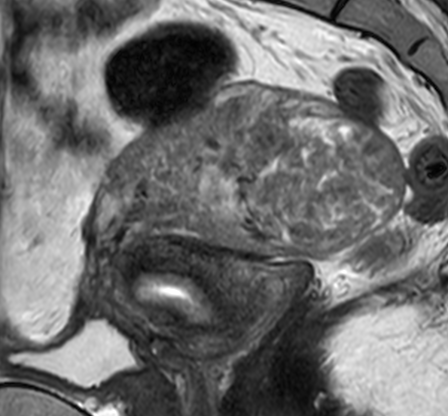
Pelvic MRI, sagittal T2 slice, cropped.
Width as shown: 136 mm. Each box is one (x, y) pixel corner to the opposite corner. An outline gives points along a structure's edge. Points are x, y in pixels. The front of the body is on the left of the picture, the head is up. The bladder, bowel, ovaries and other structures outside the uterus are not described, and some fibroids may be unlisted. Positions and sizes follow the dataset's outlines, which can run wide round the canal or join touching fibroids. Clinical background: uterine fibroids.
This image runs through the cervix and its canal but beside the endometrium. There is a 5.7 x 4.8 cm intramural/subserosal leiomyoma.
Structures:
- Uterus with any fibroids: outline 241,84 317,98 386,136 402,161 404,188 395,213 360,241 326,258 274,256 280,289 261,329 226,356 197,357 148,338 91,290 84,279 84,221 110,162 137,134
- Endocervical canal: outline 145,274 174,274 188,277 209,298 213,307 213,317 204,322 194,322 185,311 171,304 143,299 137,293 137,282
- Leiomyoma: outline 292,101 363,122 386,136 402,161 395,213 368,237 328,255 255,238 219,197 225,151 252,121